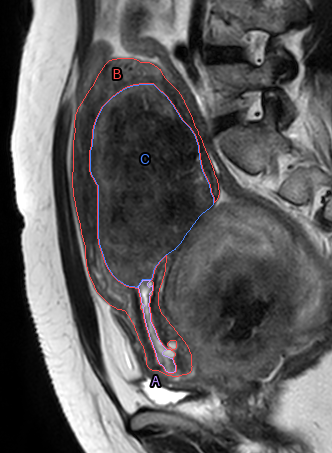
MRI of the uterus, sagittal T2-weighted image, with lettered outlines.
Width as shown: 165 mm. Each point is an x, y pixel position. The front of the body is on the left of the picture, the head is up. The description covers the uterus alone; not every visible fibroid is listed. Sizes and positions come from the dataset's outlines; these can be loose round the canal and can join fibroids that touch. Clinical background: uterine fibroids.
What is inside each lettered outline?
A: endometrial and endocervical canal
B: myometrium and cervical stroma
C: fibroid
The slice passes along the endocervical canal and up the endometrial canal. There is a 102 x 64 mm fibroid in the posterior body. It has heterogeneous T2 signal. There are nabothian cysts, up to 6 mm.